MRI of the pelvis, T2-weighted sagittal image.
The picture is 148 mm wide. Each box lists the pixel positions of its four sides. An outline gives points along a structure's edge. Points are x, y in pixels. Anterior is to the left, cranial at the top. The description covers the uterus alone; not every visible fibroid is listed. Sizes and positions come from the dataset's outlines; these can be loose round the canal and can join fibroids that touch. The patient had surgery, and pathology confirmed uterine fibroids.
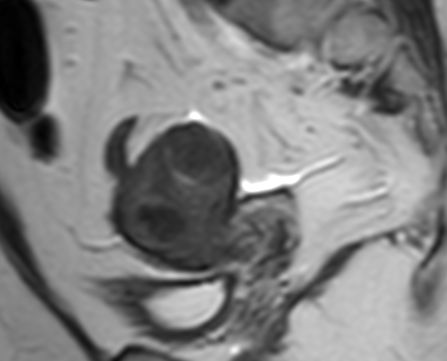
Level: through the lateral part of the uterus. Two leiomyomas are recorded on this image. Leiomyoma 1 at (196, 153): 23 x 20 mm, intramural/subserosal, T2 isointense to the myometrium. Leiomyoma 2 at (157, 223): 21 x 17 mm, intramural. Leiomyoma 1 lies mostly within the myometrium and has a subserosal part.